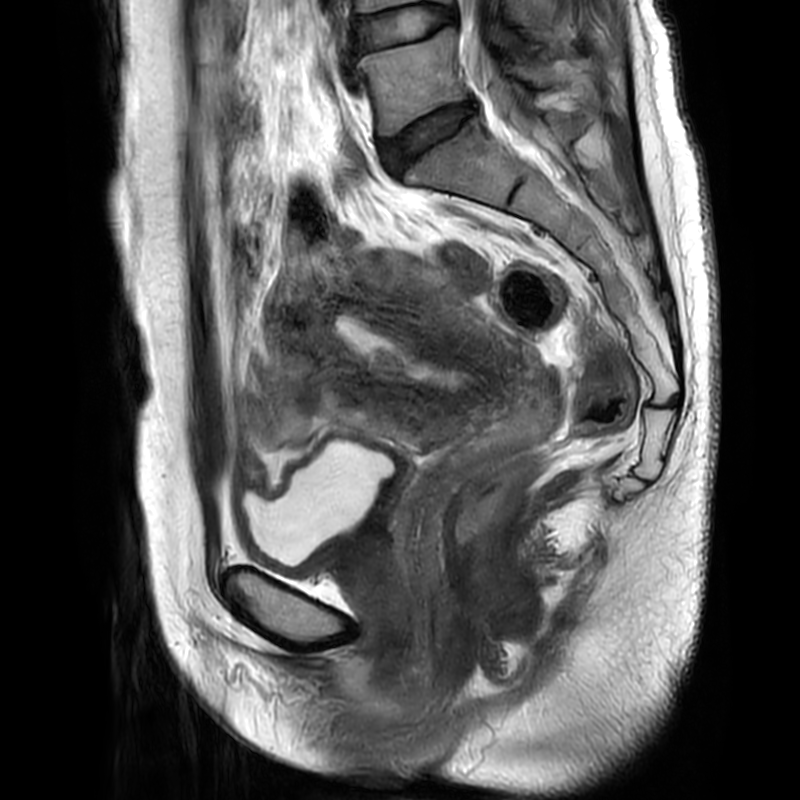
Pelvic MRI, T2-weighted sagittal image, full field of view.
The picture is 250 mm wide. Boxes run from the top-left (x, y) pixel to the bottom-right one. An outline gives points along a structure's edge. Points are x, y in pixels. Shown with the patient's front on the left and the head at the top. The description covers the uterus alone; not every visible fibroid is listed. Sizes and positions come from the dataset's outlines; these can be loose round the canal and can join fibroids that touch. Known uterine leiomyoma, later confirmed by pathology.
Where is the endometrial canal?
Outline 340,318 347,318 368,328 418,361 431,362 439,368 460,370 473,380 465,377 460,385 450,388 437,381 407,375 401,361 384,348 375,349 364,356 334,330 335,321.
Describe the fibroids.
Four myomas are recorded on this image. Myoma 1 at (449, 323): 1.4 x 1.0 cm, intramural, in the posterior body just above the isthmus, T2 isointense to the myometrium. Myoma 2 at (301, 313): 1.3 x 1.0 cm, T2 hypointense to the myometrium. Myoma 3 at (379, 263): 1.2 x 1.0 cm, intramural/subserosal, at the posterior fundus, T2 isointense to the myometrium. Myoma 4 at (383, 363): 1.2 x 0.9 cm, submucosal. Myoma 1 lies 6 mm from the endometrium.
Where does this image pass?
This image runs through the body of the uterus and its endometrium.